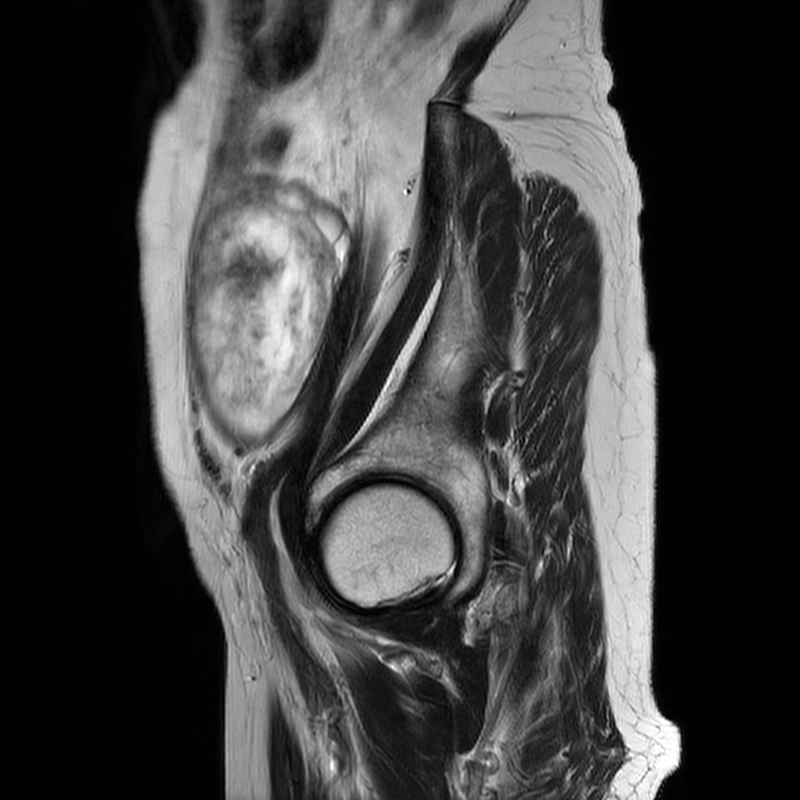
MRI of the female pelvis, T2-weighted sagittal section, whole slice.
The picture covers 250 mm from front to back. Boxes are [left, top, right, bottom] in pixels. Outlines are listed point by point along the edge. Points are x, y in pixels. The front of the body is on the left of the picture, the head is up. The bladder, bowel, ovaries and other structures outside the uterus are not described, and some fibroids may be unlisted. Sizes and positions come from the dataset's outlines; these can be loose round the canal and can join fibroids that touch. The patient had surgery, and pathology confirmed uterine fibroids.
This image runs through a fibroid, away from the endometrium. There is an 82 x 48 mm myoma. It is heterogeneous on T2, with areas of lower and higher signal.